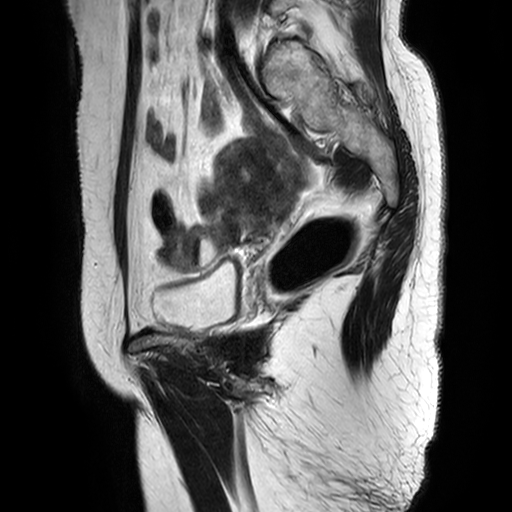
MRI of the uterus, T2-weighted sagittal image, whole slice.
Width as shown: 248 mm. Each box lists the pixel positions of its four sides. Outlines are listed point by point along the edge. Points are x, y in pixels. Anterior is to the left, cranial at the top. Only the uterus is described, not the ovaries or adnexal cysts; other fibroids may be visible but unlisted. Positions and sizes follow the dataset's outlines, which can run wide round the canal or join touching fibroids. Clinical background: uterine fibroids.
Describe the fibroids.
At least two myomas are seen. Myoma 1 at (291, 170): 1.8 x 1.2 cm, in the posterior body. Myoma 2 at (271, 144): 1.6 x 1.4 cm, intramural/subserosal, in the posterior fundus. Myoma 1 is larger on neighboring slices.
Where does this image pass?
The slice passes through the myometrium, at the margin of the endometrial canal.
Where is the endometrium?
Box left=238, top=166, right=250, bottom=182.